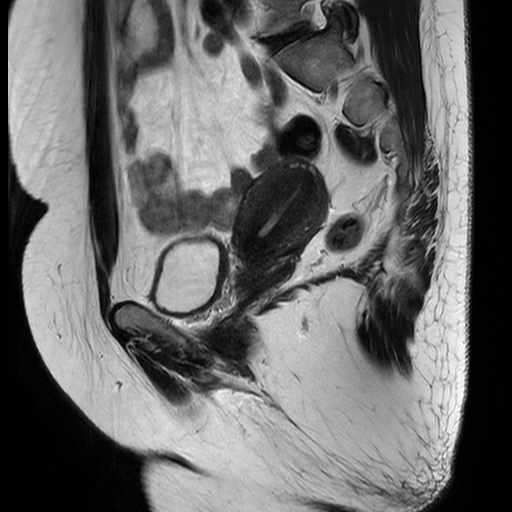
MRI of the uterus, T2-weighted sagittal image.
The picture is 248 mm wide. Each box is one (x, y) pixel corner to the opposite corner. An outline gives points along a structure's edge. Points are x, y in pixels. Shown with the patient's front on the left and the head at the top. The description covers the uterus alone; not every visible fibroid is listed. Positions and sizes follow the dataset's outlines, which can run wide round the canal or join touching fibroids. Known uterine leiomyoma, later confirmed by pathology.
The slice passes through the endometrial canal.
The whole uterus is seen at box (231, 158) to (326, 293).
The endometrium is seen at outline 299,186 299,188 278,220 264,235 260,235 259,232 268,222 273,213 296,191.